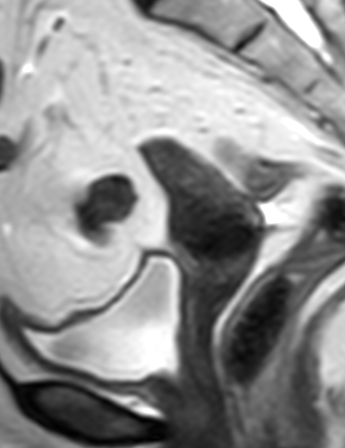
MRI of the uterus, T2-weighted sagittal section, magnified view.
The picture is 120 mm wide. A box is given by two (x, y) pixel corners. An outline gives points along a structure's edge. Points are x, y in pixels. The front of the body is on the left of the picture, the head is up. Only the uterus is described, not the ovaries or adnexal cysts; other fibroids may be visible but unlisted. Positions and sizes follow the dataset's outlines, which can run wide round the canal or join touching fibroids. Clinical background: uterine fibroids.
The slice passes through the lateral part of the uterus. There is a 3.2 x 2.2 cm intramural leiomyoma. It is hypointense to the myometrium on T2.